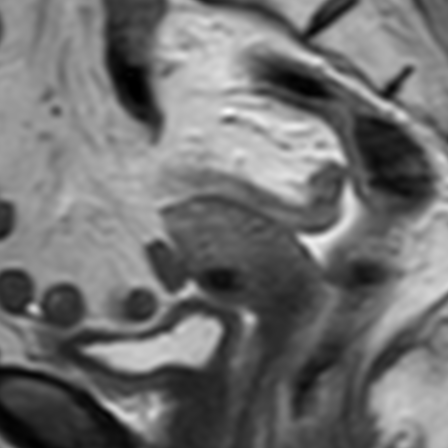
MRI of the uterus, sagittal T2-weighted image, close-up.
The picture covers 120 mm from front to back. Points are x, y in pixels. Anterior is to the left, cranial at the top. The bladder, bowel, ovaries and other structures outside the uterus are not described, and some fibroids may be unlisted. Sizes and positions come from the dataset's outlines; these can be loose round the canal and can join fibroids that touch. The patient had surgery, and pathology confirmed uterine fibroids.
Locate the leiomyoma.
(223, 280).
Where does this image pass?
This image runs through the lateral part of the uterus, away from the endometrium.
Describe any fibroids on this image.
There is an 11 x 7 mm leiomyoma at (223, 280). On T2 it is hypointense relative to the myometrium.